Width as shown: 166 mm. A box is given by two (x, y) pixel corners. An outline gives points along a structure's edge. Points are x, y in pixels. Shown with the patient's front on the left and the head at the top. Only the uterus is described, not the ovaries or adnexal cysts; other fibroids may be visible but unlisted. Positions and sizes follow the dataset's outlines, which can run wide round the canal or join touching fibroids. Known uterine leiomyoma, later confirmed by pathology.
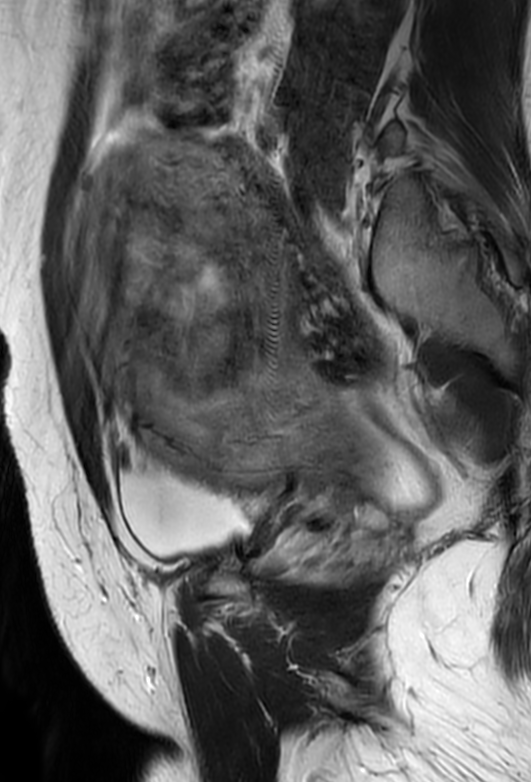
MRI of the female pelvis, sagittal T2-weighted image.
The plane lies through the lateral part of the uterus, away from the endometrium. A 66 x 40 mm intramural fibroid is seen. It is about isointense to the myometrium on T2.
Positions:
- Uterus with any fibroids: outline (157, 137) (200, 139) (233, 159) (283, 224) (298, 258) (299, 335) (379, 448) (377, 474) (310, 484) (217, 483) (169, 463) (123, 414) (69, 292) (66, 252) (89, 175) (124, 145)
- Fibroid: outline (137, 207) (170, 209) (196, 225) (242, 286) (250, 360) (222, 400) (181, 404) (151, 380) (131, 346) (103, 262) (110, 225)